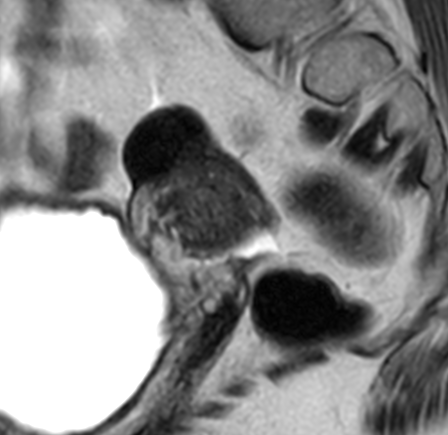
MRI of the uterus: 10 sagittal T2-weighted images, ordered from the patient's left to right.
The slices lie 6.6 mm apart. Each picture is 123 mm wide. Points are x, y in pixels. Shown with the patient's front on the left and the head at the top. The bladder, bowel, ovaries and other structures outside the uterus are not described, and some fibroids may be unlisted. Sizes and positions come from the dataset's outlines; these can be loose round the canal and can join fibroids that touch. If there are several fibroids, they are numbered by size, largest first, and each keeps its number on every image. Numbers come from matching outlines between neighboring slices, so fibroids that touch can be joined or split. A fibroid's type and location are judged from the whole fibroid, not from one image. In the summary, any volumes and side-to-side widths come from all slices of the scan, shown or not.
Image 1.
The plane lies through the left lateral part of the uterus. One myoma is recorded on this image. Myoma 2 at (168, 137): 27 x 18 mm, subserosal, T2 hypointense to the myometrium.
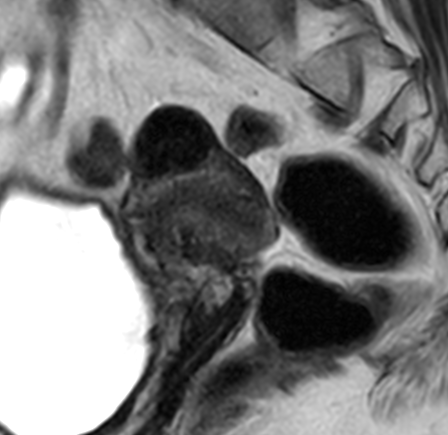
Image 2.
Level: through the left lateral part of the uterus, away from the endometrium. One myoma is recorded on this image. Myoma 2 at (173, 139): 26 x 20 mm, subserosal, T2 hypointense to the myometrium. More than half of myoma 2 projects beyond the myometrium.
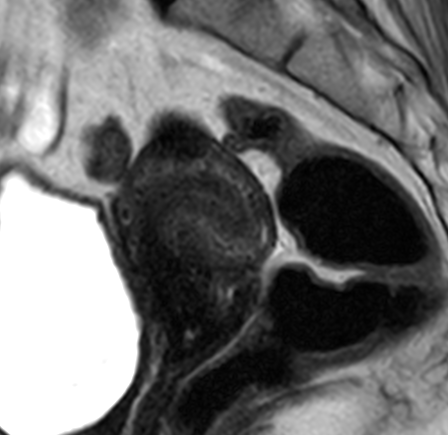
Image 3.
The plane lies through the myometrium beside the endometrial canal. One myoma is recorded on this image. Myoma 2 at (177, 134): 18 x 13 mm, subserosal.
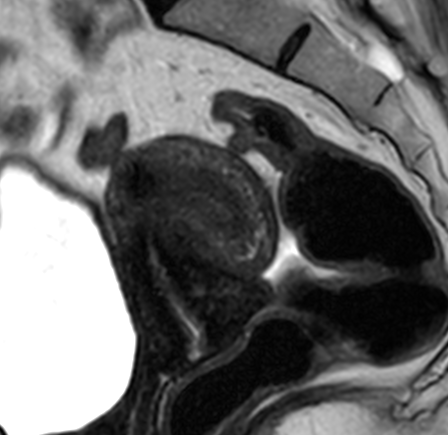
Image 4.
This image runs along the endocervical canal and up the endometrial canal. One myoma is recorded on this image. Myoma 3 at (141, 182): 10 x 8 mm.
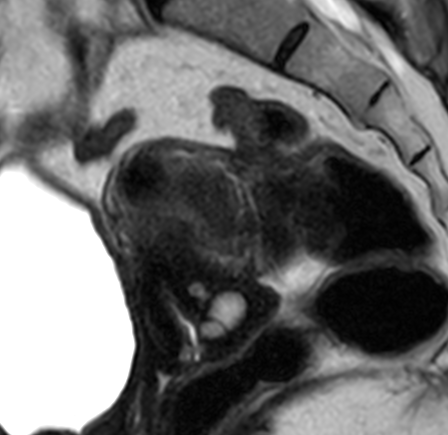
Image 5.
The slice passes through the endocervical canal, with the endometrium out of plane. At least one myoma is seen. Myoma 3 at (144, 179): 14 x 13 mm, intramural/subserosal, T2 hypointense to the myometrium. At least three nabothian cysts are seen, the largest 12 mm.
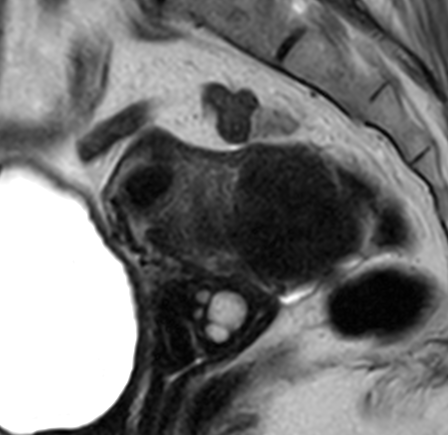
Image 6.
Level: through the cervix and its canal but beside the endometrium. At least two myomas are seen. Myoma 1 at (290, 215): 40 x 37 mm. Myoma 3 at (144, 184): 15 x 11 mm, intramural/subserosal. Both are T2 hypointense to the myometrium. There are nabothian cysts, up to 12 mm.
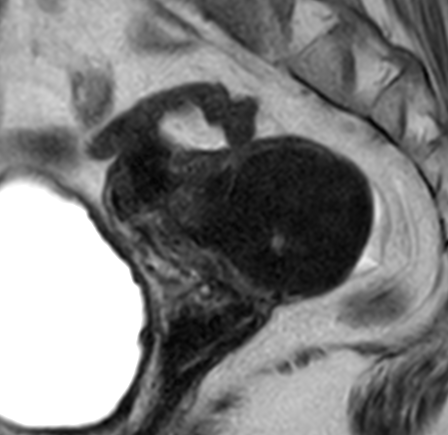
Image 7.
Level: through the right lateral part of the uterus. At least two myomas are seen. Myoma 1 at (290, 220): 50 x 43 mm. Myoma 3 at (144, 173): 23 x 18 mm, intramural/subserosal. Both are hypointense to the myometrium on T2.
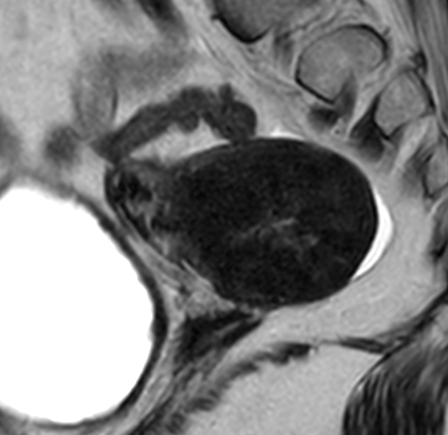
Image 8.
Level: through the right lateral part of the uterus, away from the endometrium. At least two myomas are seen. Myoma 1 at (267, 224): 59 x 48 mm. Myoma 3 at (128, 190): 12 x 9 mm. Both are T2 hypointense to the myometrium.
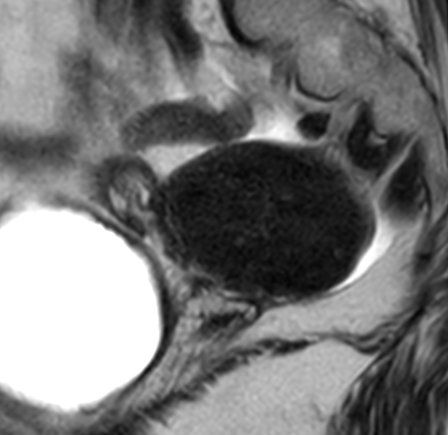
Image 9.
The slice passes through a fibroid, away from the endometrium. One myoma is recorded on this image. Myoma 1 at (263, 222): 62 x 47 mm.
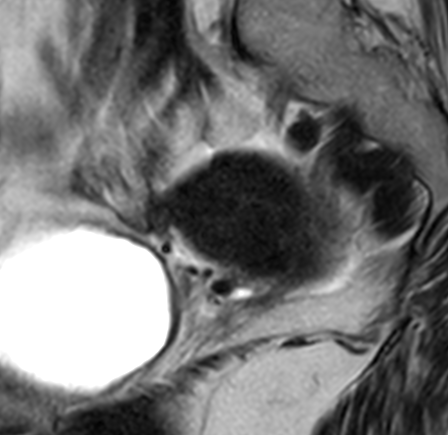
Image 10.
This image runs through a fibroid, away from the endometrium. At least one myoma is seen. Myoma 1 at (247, 213): 43 x 34 mm, T2 hypointense to the myometrium.
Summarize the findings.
- Uterine size with any fibroids: about 64 x 49 x 66 mm, 140 mL.
- At least three myomas are recorded.
- Myoma 1, the largest (image 8): 59 x 48 x 33 mm, T2 hypointense to the myometrium.
- Myoma 2 (image 1): 27 x 18 mm, subserosal, T2 hypointense to the myometrium.
- Myoma 3 (image 7): 23 x 18 mm, intramural/subserosal, T2 hypointense to the myometrium.
- Total myoma volume is about 63 mL.
- Nabothian cysts measure up to 12 mm.